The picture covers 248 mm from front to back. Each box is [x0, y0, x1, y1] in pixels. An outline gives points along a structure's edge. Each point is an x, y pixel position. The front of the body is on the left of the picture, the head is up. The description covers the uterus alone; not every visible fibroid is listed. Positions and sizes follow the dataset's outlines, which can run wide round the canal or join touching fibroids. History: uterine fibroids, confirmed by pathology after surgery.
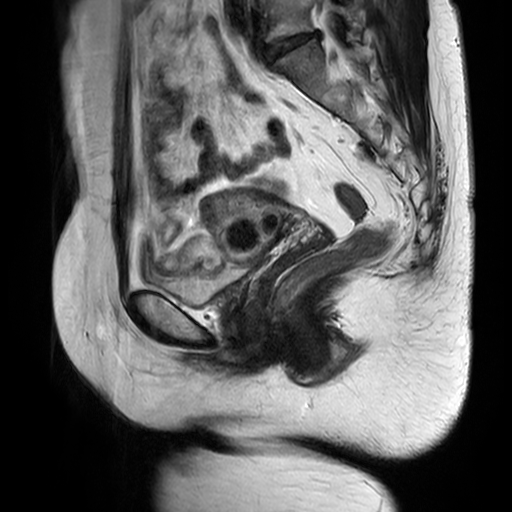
MRI of the uterus, sagittal T2 slice, whole slice.
Level: through the lateral part of the uterus, away from the endometrium. At least two fibroids are seen. Fibroid 1: 1.9 x 1.7 cm. Fibroid 2: 1.1 x 0.7 cm, intramural. Both are T2 hypointense to the myometrium.
The whole uterus occupies box [201, 187, 305, 264].
Fibroid 1 lies at box [226, 217, 259, 253].
Fibroid 2: box [263, 215, 276, 234].